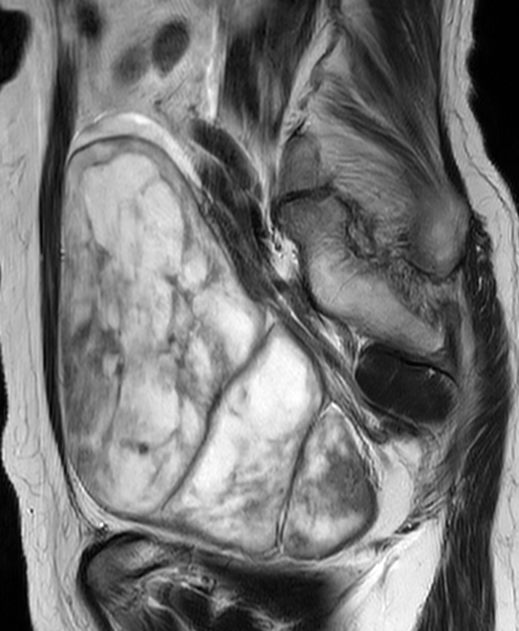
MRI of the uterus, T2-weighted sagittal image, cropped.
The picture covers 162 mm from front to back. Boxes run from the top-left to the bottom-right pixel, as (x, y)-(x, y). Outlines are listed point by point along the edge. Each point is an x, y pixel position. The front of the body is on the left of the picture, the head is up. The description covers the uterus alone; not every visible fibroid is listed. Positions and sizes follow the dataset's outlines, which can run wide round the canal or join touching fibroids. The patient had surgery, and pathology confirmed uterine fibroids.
The slice passes through fibroid tissue at the edge of the uterus. A fibroid measures 157 x 83 mm. It has heterogeneous T2 signal.
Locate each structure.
The fibroid occupies outline (111, 116) (149, 117) (173, 133) (209, 202) (339, 390) (374, 497) (374, 529) (358, 547) (320, 555) (238, 554) (140, 523) (85, 482) (66, 391) (62, 203) (76, 141).